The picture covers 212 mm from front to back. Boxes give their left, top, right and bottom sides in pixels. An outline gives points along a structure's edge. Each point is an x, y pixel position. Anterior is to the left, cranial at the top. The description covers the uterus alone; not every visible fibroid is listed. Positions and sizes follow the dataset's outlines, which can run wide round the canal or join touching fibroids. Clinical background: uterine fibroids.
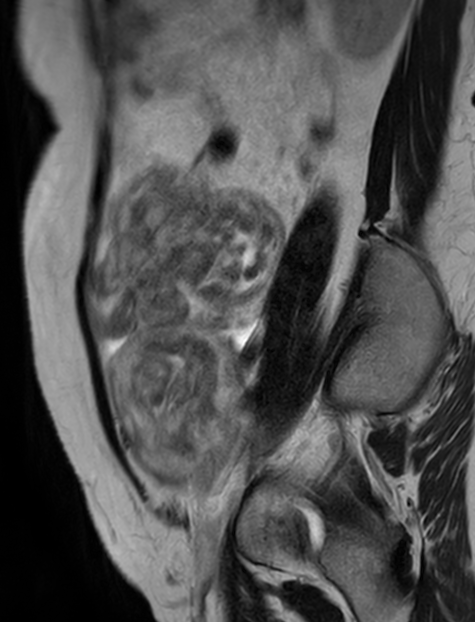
MRI of the uterus, sagittal T2-weighted image, cropped.
This image runs through a fibroid, away from the endometrium. A 14.6 x 9.2 cm leiomyoma is seen.
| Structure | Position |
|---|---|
| leiomyoma | box left=85, top=164, right=282, bottom=486 |